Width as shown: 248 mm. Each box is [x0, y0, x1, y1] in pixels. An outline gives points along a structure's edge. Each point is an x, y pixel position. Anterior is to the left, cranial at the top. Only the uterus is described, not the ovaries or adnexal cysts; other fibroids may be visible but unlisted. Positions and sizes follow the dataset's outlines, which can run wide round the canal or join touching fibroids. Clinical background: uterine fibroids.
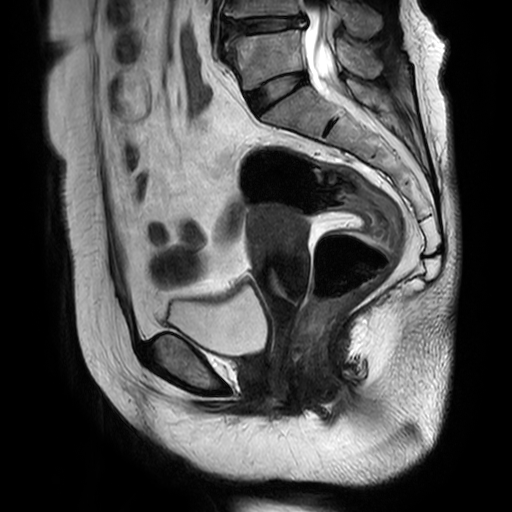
MRI of the pelvis, T2-weighted sagittal section.
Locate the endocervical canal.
Outline 272,269 277,276 277,281 283,287 286,296 293,301 295,303 294,304 279,295 272,287 270,281.
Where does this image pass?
The slice passes through the endocervical canal, with the endometrium out of plane.